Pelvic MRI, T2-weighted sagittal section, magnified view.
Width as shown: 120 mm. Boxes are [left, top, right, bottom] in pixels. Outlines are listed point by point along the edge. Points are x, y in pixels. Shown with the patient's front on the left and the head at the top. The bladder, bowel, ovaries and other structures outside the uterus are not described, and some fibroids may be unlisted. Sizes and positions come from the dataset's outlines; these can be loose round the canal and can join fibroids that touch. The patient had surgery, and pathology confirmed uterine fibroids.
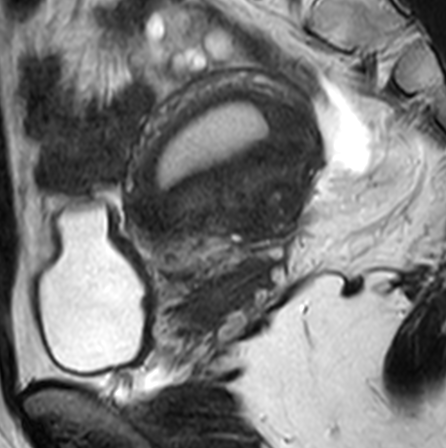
Level: through the endometrial canal. This slice shows at least two fibroids. Fibroid 1: 15 x 13 mm, intramural, in the posterior uterine body, T2 isointense to the myometrium. Fibroid 2: 7 x 6 mm, at the fundus. Fibroid 1 lies 10 mm from the endometrium.
Whole uterus: box [124, 70, 321, 271].
The endometrium occupies box [157, 103, 265, 193].
Fibroid 1 is seen at box [252, 180, 298, 229].
Fibroid 2 lies at box [268, 108, 294, 127].